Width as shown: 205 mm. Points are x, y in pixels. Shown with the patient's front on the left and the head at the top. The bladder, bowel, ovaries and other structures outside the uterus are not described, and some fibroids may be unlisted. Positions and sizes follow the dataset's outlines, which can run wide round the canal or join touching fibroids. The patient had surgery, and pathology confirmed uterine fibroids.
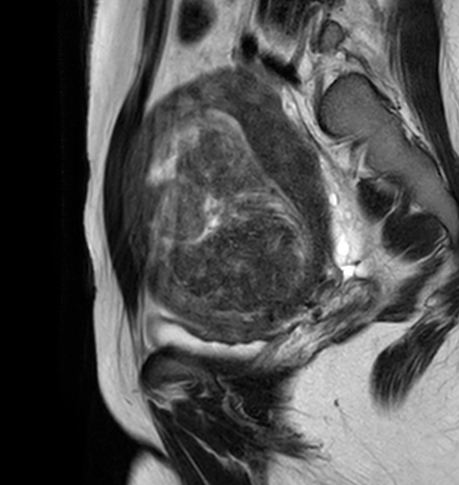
MRI of the pelvis, sagittal T2-weighted image, cropped.
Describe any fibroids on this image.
A fibroid measures 95 x 70 mm. It has heterogeneous T2 signal.
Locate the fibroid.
(228, 243).
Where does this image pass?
Level: through the lateral part of the uterus, away from the endometrium.